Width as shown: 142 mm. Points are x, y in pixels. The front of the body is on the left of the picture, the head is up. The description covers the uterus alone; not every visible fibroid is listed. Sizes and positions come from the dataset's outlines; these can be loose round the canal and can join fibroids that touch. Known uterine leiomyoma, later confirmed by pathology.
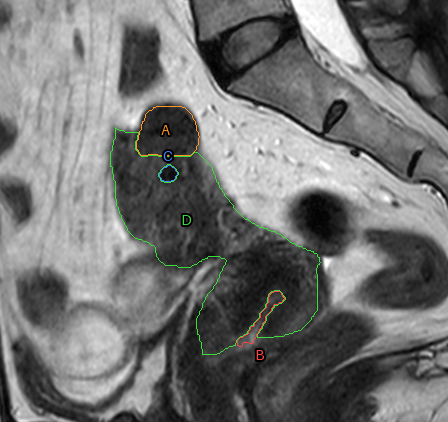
MRI of the uterus, sagittal T2 slice, with some structures outlined and lettered.
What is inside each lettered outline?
A: fibroid 1
B: endocervical canal
C: fibroid 2
D: myometrium and cervical stroma
This image runs through the cervix and its canal but beside the endometrium. At least two fibroids are seen. Fibroid 1 at (167, 130): 21 x 20 mm, T2 hypointense to the myometrium. Fibroid 2 at (169, 173): 6 x 5 mm, intramural.